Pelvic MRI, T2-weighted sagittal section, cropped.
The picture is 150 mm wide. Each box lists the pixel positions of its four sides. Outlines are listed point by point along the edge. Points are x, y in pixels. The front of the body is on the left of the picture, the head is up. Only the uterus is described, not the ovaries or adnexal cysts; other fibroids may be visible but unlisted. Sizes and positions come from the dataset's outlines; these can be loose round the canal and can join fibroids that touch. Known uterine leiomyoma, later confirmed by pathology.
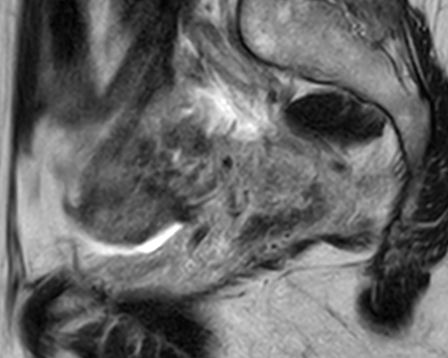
The plane lies through the lateral part of the uterus, away from the endometrium.
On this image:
- Uterus: box left=64, top=116, right=215, bottom=243